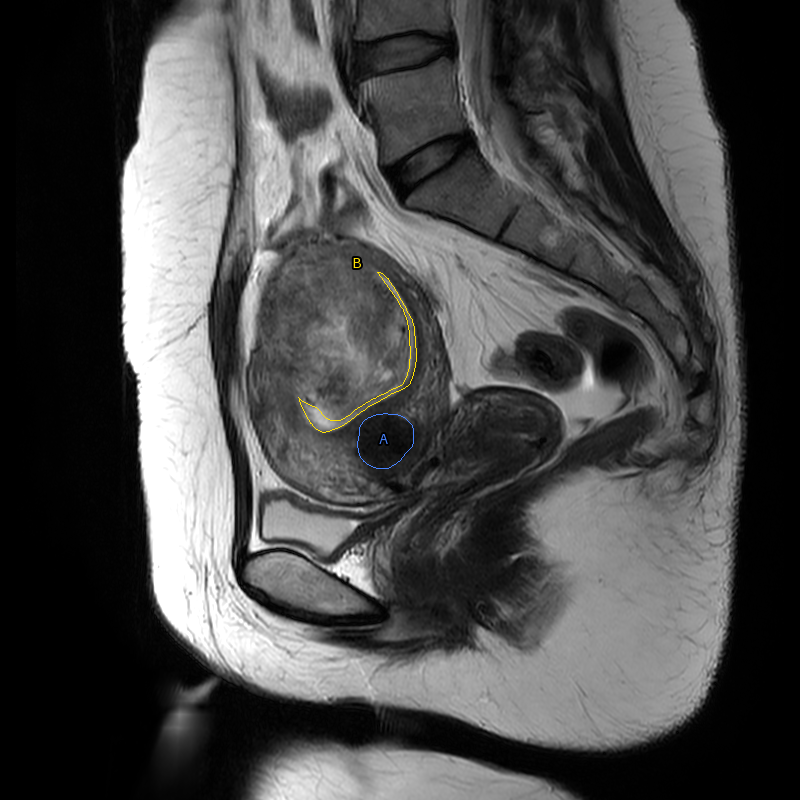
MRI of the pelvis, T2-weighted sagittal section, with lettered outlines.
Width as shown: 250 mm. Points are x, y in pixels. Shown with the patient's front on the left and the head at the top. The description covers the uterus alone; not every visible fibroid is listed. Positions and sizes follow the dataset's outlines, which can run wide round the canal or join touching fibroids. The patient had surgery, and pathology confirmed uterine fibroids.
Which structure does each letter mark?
A: fibroid 2
B: endometrial canal
This image runs along the endocervical canal and up the endometrial canal. Size of the uterus in this plane: 105 x 78 mm, fibroids included. This slice shows at least two fibroids. Fibroid 1 at (342, 337): 51 x 46 mm, transmural (submucosal/subserosal). Fibroid 2 at (384, 439): 19 x 17 mm, T2 hypointense to the myometrium.